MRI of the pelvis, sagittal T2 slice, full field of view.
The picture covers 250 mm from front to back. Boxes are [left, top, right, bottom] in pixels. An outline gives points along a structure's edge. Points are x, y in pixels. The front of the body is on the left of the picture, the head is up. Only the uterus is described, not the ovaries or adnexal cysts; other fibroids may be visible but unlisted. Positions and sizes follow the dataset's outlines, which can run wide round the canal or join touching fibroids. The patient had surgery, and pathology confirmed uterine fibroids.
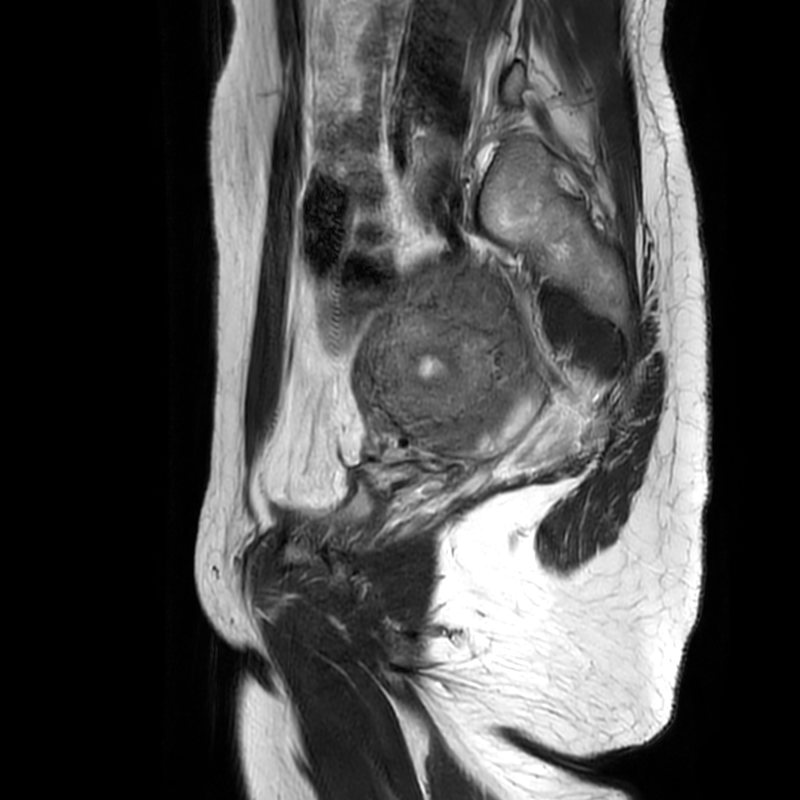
Level: through the edge of the endometrial canal.
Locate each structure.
Whole uterus: outline 448,252 476,256 510,290 530,335 535,387 488,445 433,455 369,429 352,366 374,306 420,261.
The endometrium lies at box [418, 356, 442, 376].